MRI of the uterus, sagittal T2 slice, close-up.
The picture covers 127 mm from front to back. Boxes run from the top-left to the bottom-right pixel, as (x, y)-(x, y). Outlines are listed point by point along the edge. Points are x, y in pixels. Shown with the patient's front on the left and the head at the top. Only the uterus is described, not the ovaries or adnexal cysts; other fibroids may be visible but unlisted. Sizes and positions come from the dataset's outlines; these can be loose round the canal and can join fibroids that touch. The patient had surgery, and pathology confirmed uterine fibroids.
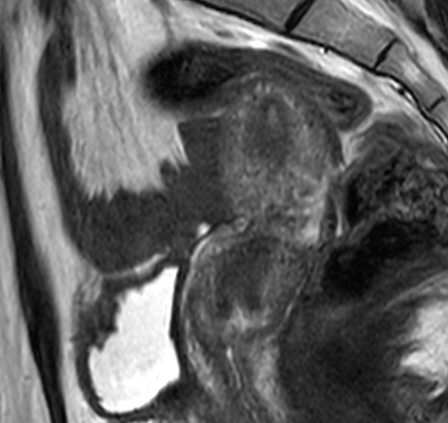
The plane lies through the edge of the endometrial canal.
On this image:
- Uterus with any fibroids: box (186, 80)-(338, 348)
- Endometrial canal: box (267, 103)-(285, 132)